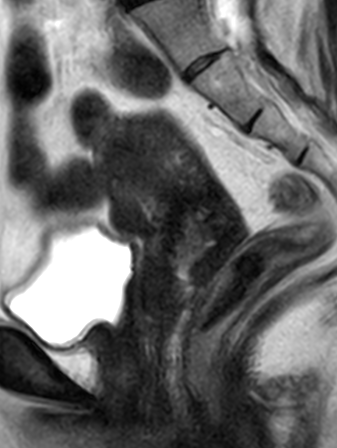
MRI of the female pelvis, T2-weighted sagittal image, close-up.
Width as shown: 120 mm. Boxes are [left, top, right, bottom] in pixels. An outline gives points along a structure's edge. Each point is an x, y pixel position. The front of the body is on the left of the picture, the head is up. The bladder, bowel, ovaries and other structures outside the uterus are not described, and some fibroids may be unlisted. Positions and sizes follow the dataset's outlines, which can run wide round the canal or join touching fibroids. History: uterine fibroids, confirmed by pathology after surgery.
The slice passes through the endocervical canal and the edge of the endometrial canal. This slice shows at least three fibroids. Fibroid 1 at (126, 217): 1.4 x 1.2 cm, intramural/subserosal, in the anterior body, T2 isointense to the myometrium. Fibroid 2 at (162, 122): 1.2 x 0.8 cm, intramural/subserosal, in the posterior body, T2 isointense to the myometrium. Fibroid 3 at (187, 161): 7 x 6 mm, intramural, low in the posterior body, near the isthmus. Fibroid 1 lies mostly within the myometrium and has a subserosal part.